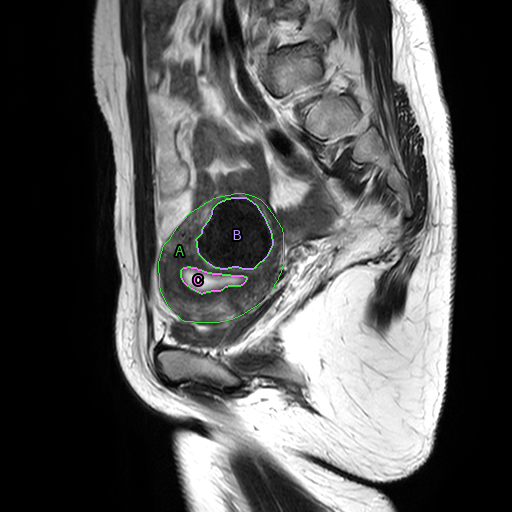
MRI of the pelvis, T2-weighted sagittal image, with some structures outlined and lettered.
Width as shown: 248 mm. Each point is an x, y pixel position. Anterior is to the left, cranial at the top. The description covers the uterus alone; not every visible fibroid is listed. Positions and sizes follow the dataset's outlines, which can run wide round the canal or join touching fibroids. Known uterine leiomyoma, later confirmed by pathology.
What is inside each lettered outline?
A: myometrium
B: leiomyoma
C: endometrial canal
The plane lies through the endometrial canal. There is a 3.7 x 3.5 cm leiomyoma low in the posterior body, near the isthmus. On T2 it is hypointense relative to the myometrium.